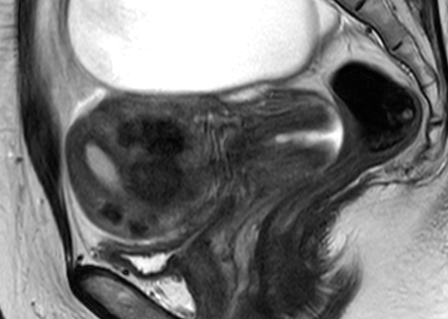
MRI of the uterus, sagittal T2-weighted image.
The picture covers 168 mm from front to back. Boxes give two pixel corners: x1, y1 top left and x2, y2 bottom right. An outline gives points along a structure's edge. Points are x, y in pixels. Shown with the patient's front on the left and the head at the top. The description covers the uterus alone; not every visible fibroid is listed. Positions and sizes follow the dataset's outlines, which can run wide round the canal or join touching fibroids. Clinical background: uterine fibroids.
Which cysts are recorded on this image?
A 5 mm nabothian cyst is seen.
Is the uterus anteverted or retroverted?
The uterus lies anteverted.
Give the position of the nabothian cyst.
Box x1=276 y1=134 x2=285 y2=141.
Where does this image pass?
Level: along the endocervical canal and up the endometrial canal.